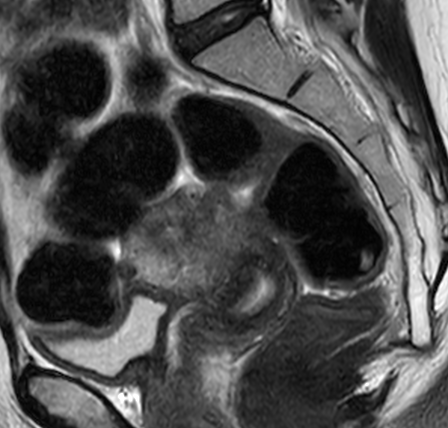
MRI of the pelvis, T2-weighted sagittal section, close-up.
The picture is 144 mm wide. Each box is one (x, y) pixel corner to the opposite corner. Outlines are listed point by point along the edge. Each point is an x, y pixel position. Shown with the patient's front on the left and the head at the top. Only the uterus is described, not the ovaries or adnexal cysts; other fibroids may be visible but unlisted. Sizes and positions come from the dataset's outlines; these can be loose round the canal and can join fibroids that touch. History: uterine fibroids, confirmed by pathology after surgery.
This image runs through the endocervical canal and the edge of the endometrial canal. There is a 7 x 6 mm subserosal leiomyoma off the anterior fundus.
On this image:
- Whole uterus: outline 207,183 223,183 242,199 291,275 285,311 264,335 219,338 199,324 195,297 134,272 116,275 119,236 130,217 189,184
- Endocervical canal: outline 252,266 267,272 275,279 276,288 269,302 257,311 242,315 231,309 243,299 252,285
- Endometrial canal: box (164, 228) to (183, 237)
- Leiomyoma: box (116, 261) to (135, 278)